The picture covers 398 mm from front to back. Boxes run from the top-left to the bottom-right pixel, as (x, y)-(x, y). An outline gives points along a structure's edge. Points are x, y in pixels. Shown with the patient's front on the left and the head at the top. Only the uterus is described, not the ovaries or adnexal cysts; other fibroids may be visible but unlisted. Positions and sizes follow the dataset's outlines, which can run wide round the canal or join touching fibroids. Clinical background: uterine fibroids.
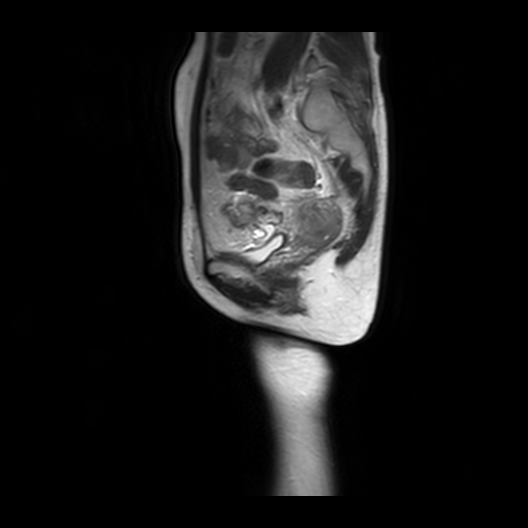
MRI of the uterus, T2-weighted sagittal image, whole slice.
This image runs through the lateral part of the uterus, away from the endometrium.
The uterus with any fibroids (part 1) lies at outline (310, 202) (325, 203) (332, 211) (331, 229) (323, 237) (308, 236) (300, 232) (296, 226) (296, 216) (299, 209).
The uterus with any fibroids (part 2) lies at outline (238, 199) (248, 199) (260, 204) (265, 212) (248, 226) (234, 226) (221, 208) (225, 203).